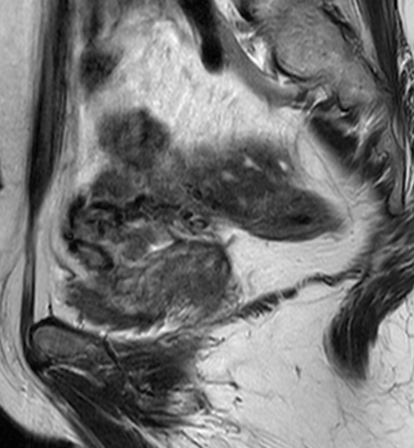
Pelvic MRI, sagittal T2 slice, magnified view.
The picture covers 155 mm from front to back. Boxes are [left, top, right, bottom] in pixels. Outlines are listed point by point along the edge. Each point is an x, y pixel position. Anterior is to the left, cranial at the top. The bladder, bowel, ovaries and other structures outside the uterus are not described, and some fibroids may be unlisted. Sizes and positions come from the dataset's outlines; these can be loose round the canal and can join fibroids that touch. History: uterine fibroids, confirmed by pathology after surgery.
Findings: This image runs through the lateral part of the uterus, away from the endometrium. A fibroid measures 31 x 27 mm. This slice cuts it off-center. It has heterogeneous T2 signal.
Impression: Uterine fibroid, 31 x 27 mm in this plane.